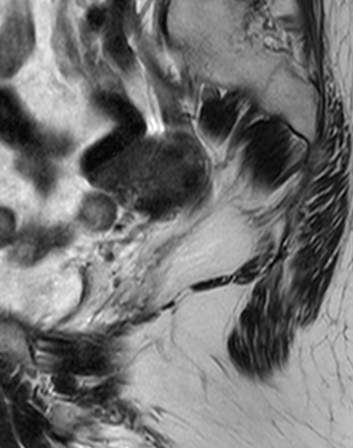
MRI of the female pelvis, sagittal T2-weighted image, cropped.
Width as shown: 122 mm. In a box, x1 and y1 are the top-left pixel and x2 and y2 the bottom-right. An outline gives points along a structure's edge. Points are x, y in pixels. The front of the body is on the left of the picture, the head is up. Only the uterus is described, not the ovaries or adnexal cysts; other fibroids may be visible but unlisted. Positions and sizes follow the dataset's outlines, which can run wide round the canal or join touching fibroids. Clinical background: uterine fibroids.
The plane lies through the lateral part of the uterus. At least two myomas are seen. Myoma 1 at (155, 204): 17 x 10 mm, intramural/subserosal. Myoma 2 at (195, 176): 13 x 8 mm, intramural. Both are T2 hypointense to the myometrium. Myoma 1 bulges the serosal contour.